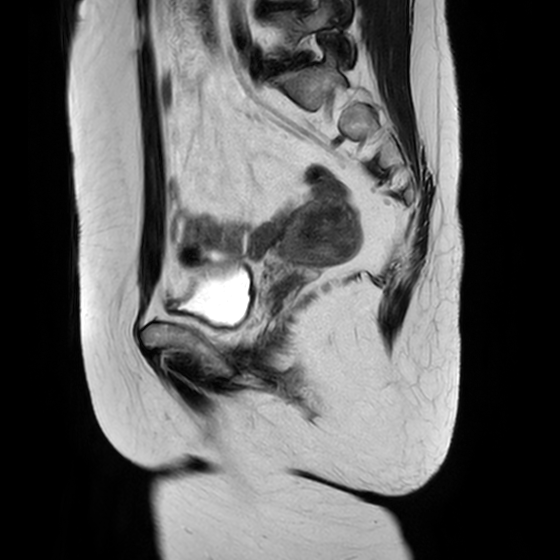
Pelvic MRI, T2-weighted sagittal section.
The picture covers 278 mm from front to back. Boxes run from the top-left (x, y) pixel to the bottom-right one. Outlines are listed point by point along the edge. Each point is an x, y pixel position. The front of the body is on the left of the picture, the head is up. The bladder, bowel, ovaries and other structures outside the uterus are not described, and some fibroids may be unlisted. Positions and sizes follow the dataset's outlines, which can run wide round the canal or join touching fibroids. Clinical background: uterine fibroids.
The plane lies through the lateral part of the uterus, away from the endometrium.
The uterus with any fibroids is seen at outline 318,199 337,199 358,212 363,244 356,255 331,266 302,266 274,254 272,248 283,237 289,216.